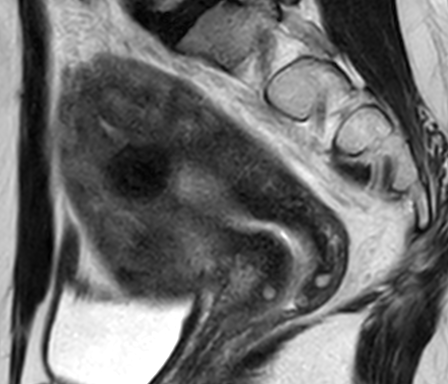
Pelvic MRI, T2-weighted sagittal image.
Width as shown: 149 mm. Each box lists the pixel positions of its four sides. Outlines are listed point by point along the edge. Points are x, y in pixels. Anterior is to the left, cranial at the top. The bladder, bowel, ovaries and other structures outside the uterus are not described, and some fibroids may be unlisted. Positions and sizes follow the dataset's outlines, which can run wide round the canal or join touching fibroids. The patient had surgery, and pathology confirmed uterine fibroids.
Findings: This image runs through the endometrial and endocervical canals. The uterus is anteverted. This slice shows at least two leiomyomas. Leiomyoma 1: 2.7 x 2.5 cm, intramural/subserosal, in the anterior uterine body. Leiomyoma 2: 2.5 x 2.2 cm, in the anterior uterine body, T2 hypointense to the myometrium. There are nabothian cysts, up to 5 mm.
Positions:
- Uterus with any fibroids: outline (102, 53) (191, 82) (335, 213) (349, 248) (341, 283) (323, 306) (296, 318) (277, 301) (257, 316) (225, 322) (213, 319) (213, 289) (156, 303) (136, 299) (112, 280) (63, 186) (58, 109) (62, 73)
- Endometrial and endocervical canal: outline (182, 160) (201, 162) (221, 176) (232, 197) (252, 215) (307, 230) (318, 257) (311, 276) (296, 293) (295, 306) (285, 308) (279, 301) (288, 257) (273, 232) (241, 233) (209, 225) (180, 210) (175, 179)
- Endometrial canal: outline (100, 117) (108, 125) (121, 129) (123, 135) (127, 137) (124, 144) (119, 145) (113, 137) (108, 136) (105, 128) (97, 123)
- Leiomyoma 1: outline (152, 225) (164, 228) (179, 238) (195, 273) (197, 281) (180, 296) (135, 295) (124, 291) (117, 281) (117, 269) (131, 241) (137, 232)
- Leiomyoma 2: outline (125, 143) (162, 143) (172, 155) (174, 175) (168, 187) (145, 206) (117, 198) (105, 183) (108, 162)
- Nabothian cyst 1: box left=262, top=287, right=275, bottom=299
- Nabothian cyst 2: box left=315, top=274, right=329, bottom=286
- Nabothian cyst 3: box left=297, top=296, right=307, bottom=306
Impression: Uterine leiomyomas; the largest on this image measures 2.7 x 2.5 cm.